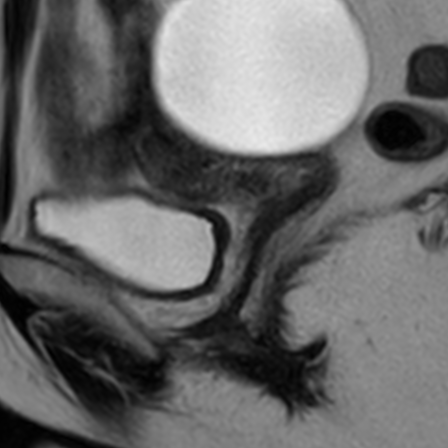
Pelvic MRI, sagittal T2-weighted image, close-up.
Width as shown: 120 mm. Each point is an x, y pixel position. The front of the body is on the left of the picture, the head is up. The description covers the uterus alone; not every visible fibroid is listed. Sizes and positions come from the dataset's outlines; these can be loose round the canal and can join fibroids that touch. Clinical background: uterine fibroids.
Level: through the myometrium beside the endometrial canal.
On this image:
- Myometrium: (193, 171)